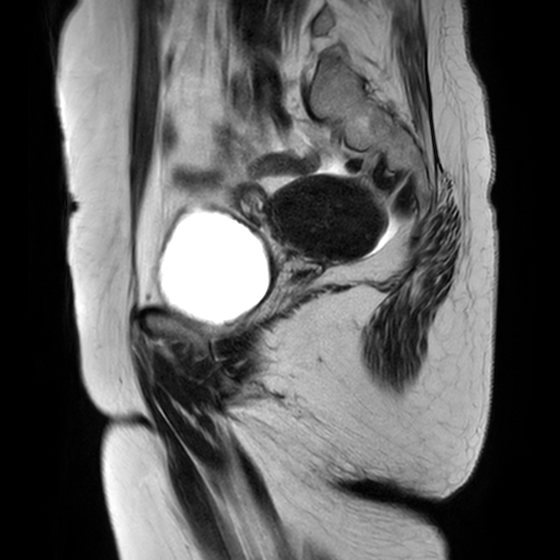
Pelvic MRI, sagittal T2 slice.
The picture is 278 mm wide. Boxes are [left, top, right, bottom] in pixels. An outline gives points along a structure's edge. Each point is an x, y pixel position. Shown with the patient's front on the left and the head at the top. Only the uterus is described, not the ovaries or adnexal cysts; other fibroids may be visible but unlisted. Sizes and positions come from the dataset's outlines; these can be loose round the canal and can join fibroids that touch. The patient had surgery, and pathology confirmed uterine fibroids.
The slice passes through fibroid tissue at the edge of the uterus. There is a 6.2 x 4.7 cm myoma.
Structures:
- Myoma: outline 317,175 350,176 379,195 386,211 386,229 367,254 345,263 309,263 274,241 264,214 265,202 281,186